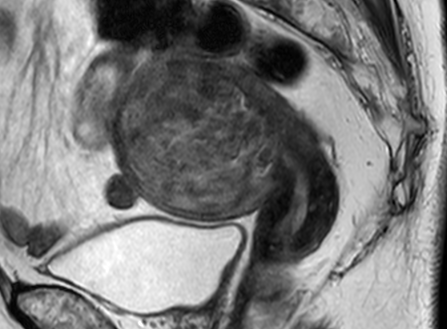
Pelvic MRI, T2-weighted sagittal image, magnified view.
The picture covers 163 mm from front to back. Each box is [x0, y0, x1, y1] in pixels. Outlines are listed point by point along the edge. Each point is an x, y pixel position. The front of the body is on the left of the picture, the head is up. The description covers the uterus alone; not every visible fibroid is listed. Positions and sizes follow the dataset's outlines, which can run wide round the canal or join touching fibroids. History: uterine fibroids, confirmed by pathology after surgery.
Level: through the endometrial and endocervical canals. Size of the uterus in this plane: 93 x 60 mm, leiomyomas included. There is a 63 x 53 mm transmural (submucosal/subserosal) leiomyoma. It takes up nearly the full thickness of the myometrium, from endometrium to serosa. It has heterogeneous T2 signal.